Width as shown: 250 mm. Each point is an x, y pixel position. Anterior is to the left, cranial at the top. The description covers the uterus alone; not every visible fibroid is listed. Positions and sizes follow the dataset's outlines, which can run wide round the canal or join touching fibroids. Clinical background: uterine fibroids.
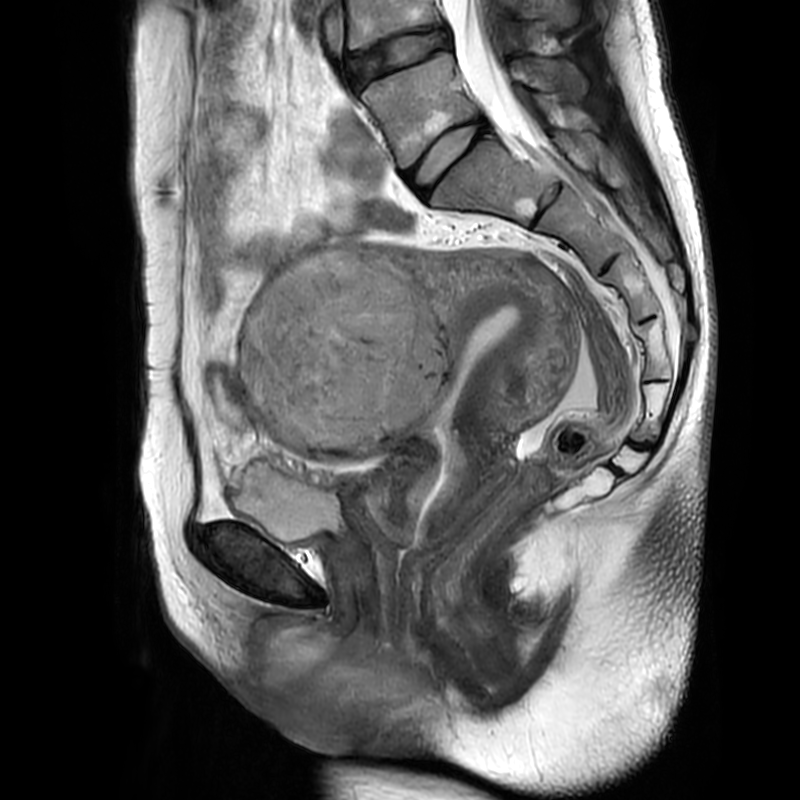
MRI of the pelvis, T2-weighted sagittal image, whole slice.
This image runs through the endometrial and endocervical canals. The uterus is 10.8 x 10.0 cm on this image, fibroids included. At least three fibroids are seen. Fibroid 1 at (342, 351): 6.5 x 6.3 cm, in the anterior body. Fibroid 2 at (514, 395): 1.8 x 1.3 cm, intramural, in the posterior uterine body, T2 isointense to the myometrium. Fibroid 3 at (554, 359): 9 x 7 mm, intramural, high in the posterior body, near the fundus.